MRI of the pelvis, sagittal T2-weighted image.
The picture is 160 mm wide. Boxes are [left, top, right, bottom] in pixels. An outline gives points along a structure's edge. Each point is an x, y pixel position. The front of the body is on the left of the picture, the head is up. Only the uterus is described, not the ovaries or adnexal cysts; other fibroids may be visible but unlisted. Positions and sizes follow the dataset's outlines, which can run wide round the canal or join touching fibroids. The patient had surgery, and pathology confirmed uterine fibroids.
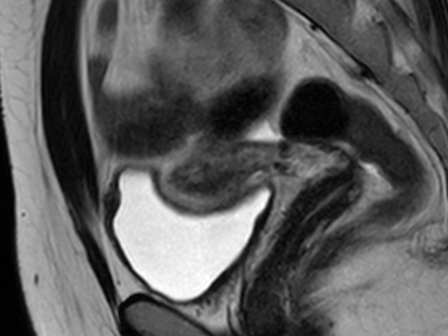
The plane lies through the lateral part of the uterus.
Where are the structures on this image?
The uterus (part 1) is seen at box [159, 141, 293, 210].
The uterus (part 2) occupies box [294, 168, 348, 215].